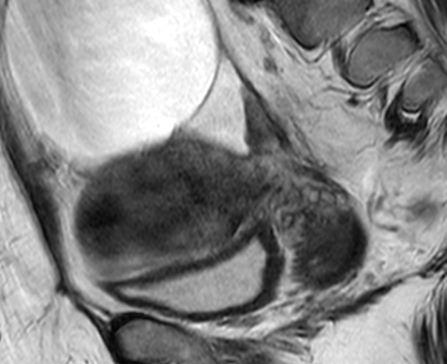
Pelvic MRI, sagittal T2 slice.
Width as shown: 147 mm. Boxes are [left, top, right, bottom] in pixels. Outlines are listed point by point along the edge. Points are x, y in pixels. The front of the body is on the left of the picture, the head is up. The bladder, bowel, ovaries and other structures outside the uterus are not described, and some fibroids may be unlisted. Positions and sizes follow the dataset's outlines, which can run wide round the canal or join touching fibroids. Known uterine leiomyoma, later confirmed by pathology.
The slice passes through the lateral part of the uterus, away from the endometrium. A 1.6 x 1.1 cm fibroid is seen. This slice cuts it off-center. On T2 it is hypointense relative to the myometrium.
Structures:
- Uterus with any fibroids (part 1): box [74, 141, 272, 277]
- Uterus with any fibroids (part 2): box [293, 209, 364, 286]
- Fibroid: box [78, 193, 121, 227]